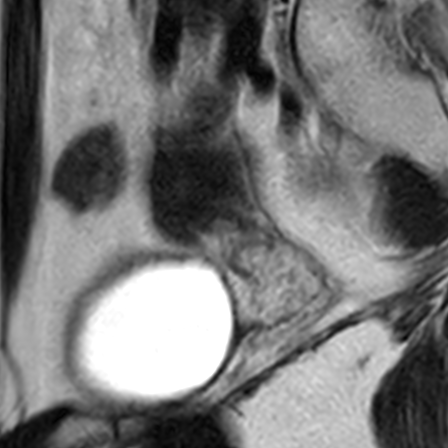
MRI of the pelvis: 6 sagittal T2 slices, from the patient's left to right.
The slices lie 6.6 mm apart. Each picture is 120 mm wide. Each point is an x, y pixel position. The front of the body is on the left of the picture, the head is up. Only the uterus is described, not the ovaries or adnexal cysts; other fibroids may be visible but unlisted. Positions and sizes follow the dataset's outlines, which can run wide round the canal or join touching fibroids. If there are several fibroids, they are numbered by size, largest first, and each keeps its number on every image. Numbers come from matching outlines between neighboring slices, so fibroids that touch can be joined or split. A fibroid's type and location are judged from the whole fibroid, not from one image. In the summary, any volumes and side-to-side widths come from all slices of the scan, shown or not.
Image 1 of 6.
The slice passes through the left lateral part of the uterus, away from the endometrium. A 22 x 17 mm fibroid is seen in the anterior body. It is larger on neighboring slices. It is T2 hypointense to the myometrium. Points: myometrium (192, 224), fibroid (199, 172).
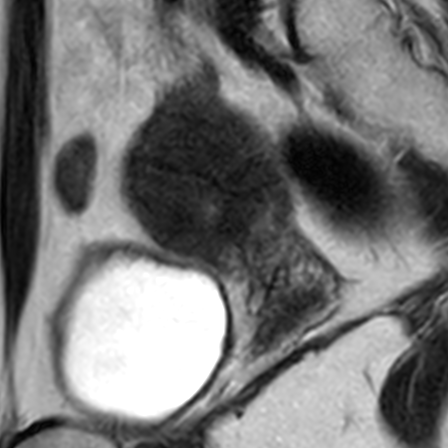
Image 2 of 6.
The slice passes through the left lateral part of the uterus, away from the endometrium. An intramural fibroid in the anterior body measures 36 x 31 mm. On T2 it is hypointense relative to the myometrium. Points: myometrium (225, 249), fibroid (194, 174).
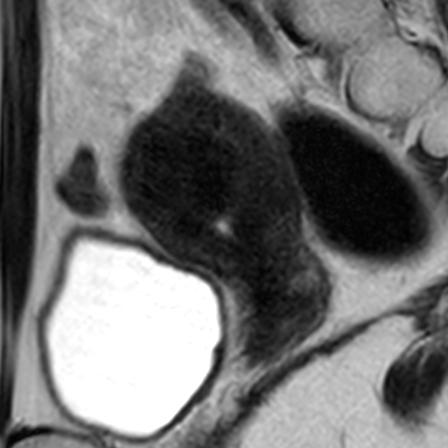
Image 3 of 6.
Level: through the canal at the isthmus. An intramural fibroid in the anterior body measures 30 x 26 mm. It is hypointense to the myometrium on T2. Points: cervical stroma (274, 275), canal at the isthmus (222, 225), fibroid (194, 172).
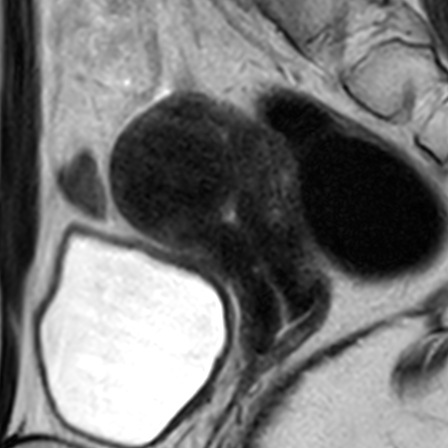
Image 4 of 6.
The slice passes through the endocervical canal and the edge of the endometrial canal. An intramural fibroid in the anterior body measures 31 x 30 mm. Points: myometrium (265, 234), endocervical canal (284, 307), endometrial canal (229, 214), endometrium (215, 127), fibroid (179, 172).
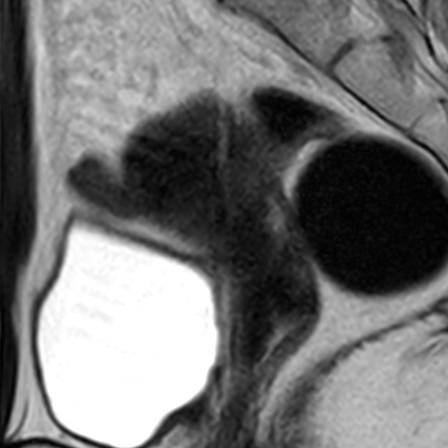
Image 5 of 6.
This image runs through the endocervical canal, with the endometrium out of plane. A 24 x 20 mm intramural fibroid is seen in the anterior uterine body. On T2 it is hypointense relative to the myometrium. Points: myometrium (242, 217), endocervical canal (280, 327), fibroid (180, 165).
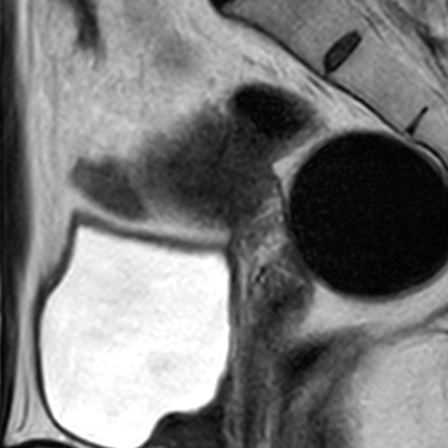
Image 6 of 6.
The slice passes through the right lateral part of the uterus, away from the endometrium. Points: myometrium (209, 170).
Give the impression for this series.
A single fibroid is recorded. The fibroid (image 2): 36 x 31 x 33 mm, intramural, in the anterior body, T2 hypointense to the myometrium.